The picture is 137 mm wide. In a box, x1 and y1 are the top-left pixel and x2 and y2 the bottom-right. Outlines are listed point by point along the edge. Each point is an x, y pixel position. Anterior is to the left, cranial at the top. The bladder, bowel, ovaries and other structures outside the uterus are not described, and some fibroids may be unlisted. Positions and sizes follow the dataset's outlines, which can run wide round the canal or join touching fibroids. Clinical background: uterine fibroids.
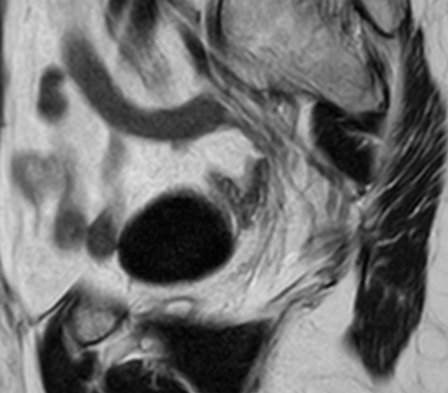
MRI of the uterus, sagittal T2-weighted image, cropped.
Findings: The slice passes through a fibroid, away from the endometrium. A fibroid measures 37 x 30 mm. It is hypointense to the myometrium on T2.
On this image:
- Fibroid: outline 188,186 217,199 225,209 236,240 231,258 188,284 153,284 132,277 118,259 124,227 163,191
Impression: Uterine fibroid, 37 x 30 mm in this plane.